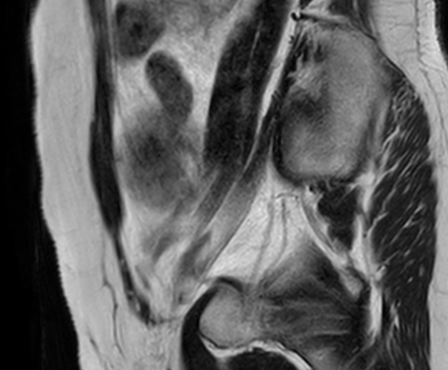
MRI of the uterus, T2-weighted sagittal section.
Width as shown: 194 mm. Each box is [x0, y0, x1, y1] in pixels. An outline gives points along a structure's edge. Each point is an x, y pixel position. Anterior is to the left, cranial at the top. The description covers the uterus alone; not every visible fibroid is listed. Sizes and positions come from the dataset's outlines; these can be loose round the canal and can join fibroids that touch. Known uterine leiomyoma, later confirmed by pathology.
The plane lies through a fibroid, away from the endometrium. There is a 4.3 x 3.4 cm fibroid. It is heterogeneous on T2, with areas of lower and higher signal.